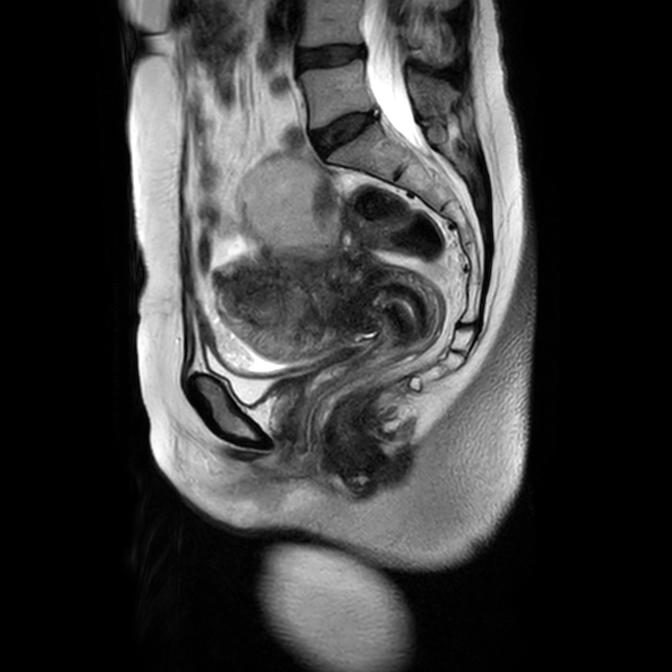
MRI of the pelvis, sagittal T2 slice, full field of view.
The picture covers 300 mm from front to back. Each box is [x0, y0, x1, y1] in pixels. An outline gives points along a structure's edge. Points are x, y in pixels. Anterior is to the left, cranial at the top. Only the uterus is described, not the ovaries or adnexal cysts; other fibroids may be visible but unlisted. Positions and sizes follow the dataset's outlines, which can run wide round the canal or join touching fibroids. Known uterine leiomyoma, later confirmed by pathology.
Level: through the cervix and its canal but beside the endometrium.
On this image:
- Whole uterus: box [209, 243, 436, 362]
- Endocervical canal: outline 389,294 404,295 412,301 418,313 420,337 417,337 414,333 412,320 400,304 389,302 384,307 382,306 383,299